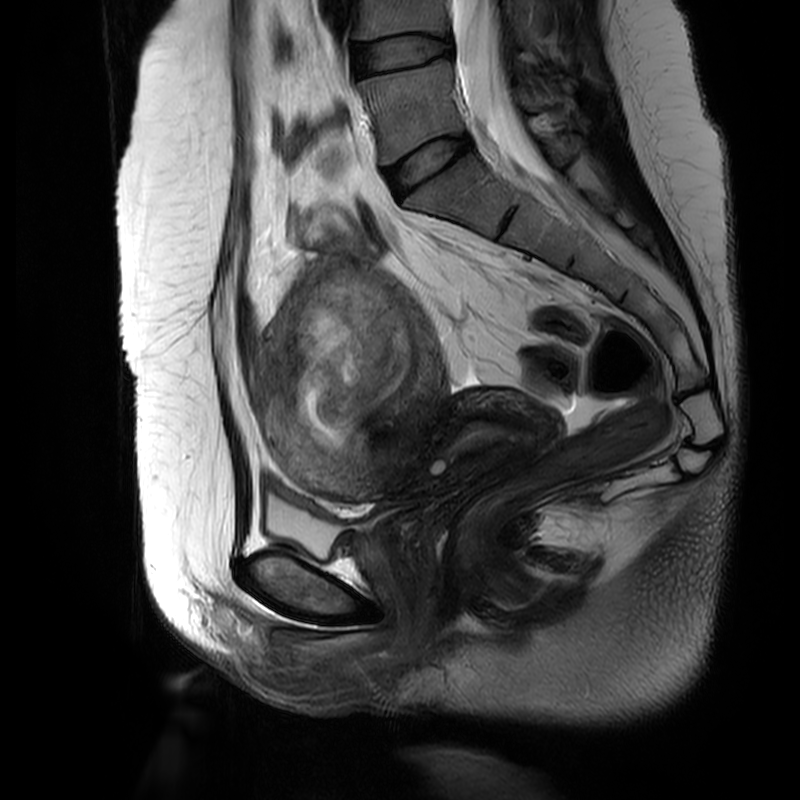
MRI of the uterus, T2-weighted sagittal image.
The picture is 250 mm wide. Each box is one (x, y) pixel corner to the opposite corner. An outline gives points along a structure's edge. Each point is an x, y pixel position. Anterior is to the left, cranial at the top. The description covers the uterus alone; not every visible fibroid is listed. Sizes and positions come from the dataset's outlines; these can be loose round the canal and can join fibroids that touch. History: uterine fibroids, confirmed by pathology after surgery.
The plane lies along the endocervical canal and up the endometrial canal. This slice shows at least two fibroids. Fibroid 1 at (354, 332): 49 x 37 mm, transmural (submucosal/subserosal), heterogeneous T2 signal. Fibroid 2 at (380, 436): 10 x 7 mm. At least two nabothian cysts are seen, the largest 6 mm.